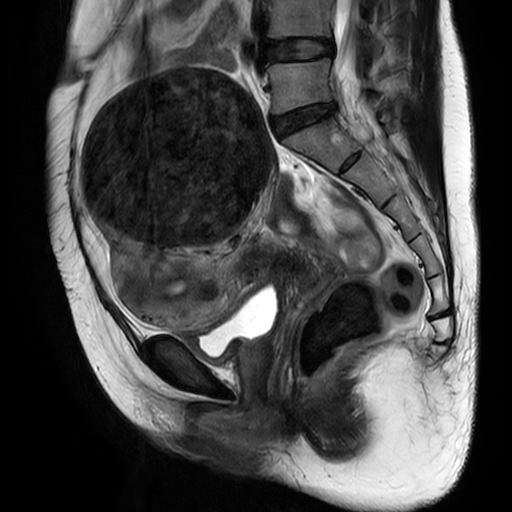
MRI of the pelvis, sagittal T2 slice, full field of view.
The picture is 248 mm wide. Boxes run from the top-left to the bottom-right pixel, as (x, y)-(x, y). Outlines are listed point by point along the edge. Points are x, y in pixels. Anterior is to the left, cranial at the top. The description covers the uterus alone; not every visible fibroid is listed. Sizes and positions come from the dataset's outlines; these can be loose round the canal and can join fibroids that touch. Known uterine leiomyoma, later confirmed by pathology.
The slice passes through the endometrial canal. This slice shows at least two leiomyomas. Leiomyoma 1: 98 x 89 mm. Leiomyoma 2: 11 x 9 mm, intramural, in the anterior body. Both are T2 hypointense to the myometrium.
The uterus occupies box (82, 69)-(332, 328).
The endometrial canal is seen at box (166, 281)-(184, 294).
Leiomyoma 1: box (82, 69)-(274, 244).
Leiomyoma 2 is seen at box (199, 279)-(217, 299).